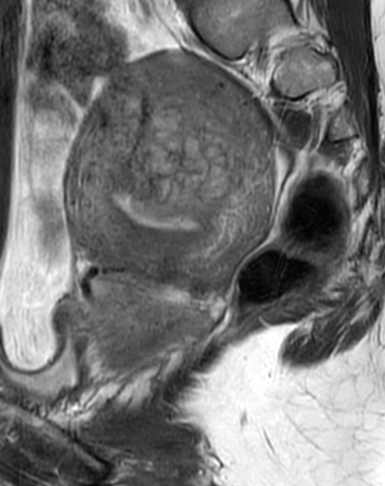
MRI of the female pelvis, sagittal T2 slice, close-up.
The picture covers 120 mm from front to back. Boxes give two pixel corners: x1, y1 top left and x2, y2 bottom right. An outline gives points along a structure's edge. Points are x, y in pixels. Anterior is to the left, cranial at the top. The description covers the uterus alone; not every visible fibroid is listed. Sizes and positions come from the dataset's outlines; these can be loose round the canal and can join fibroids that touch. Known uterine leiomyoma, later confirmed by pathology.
Level: through the body of the uterus and its endometrium. A leiomyoma measures 40 x 36 mm. This slice cuts it off-center. It is T2 isointense to the myometrium.
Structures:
- Whole uterus: outline 174,50 213,64 265,116 275,195 264,238 239,262 223,297 164,291 165,299 188,309 170,351 118,368 99,354 90,317 93,299 113,284 72,238 65,172 75,134 104,83 132,60
- Endometrial canal: outline 113,195 130,195 131,205 143,215 160,220 173,217 194,218 197,226 168,227 141,223 126,214 113,198
- Leiomyoma: outline 175,96 199,99 228,123 240,168 230,194 207,215 160,219 132,205 137,173 130,140 149,108